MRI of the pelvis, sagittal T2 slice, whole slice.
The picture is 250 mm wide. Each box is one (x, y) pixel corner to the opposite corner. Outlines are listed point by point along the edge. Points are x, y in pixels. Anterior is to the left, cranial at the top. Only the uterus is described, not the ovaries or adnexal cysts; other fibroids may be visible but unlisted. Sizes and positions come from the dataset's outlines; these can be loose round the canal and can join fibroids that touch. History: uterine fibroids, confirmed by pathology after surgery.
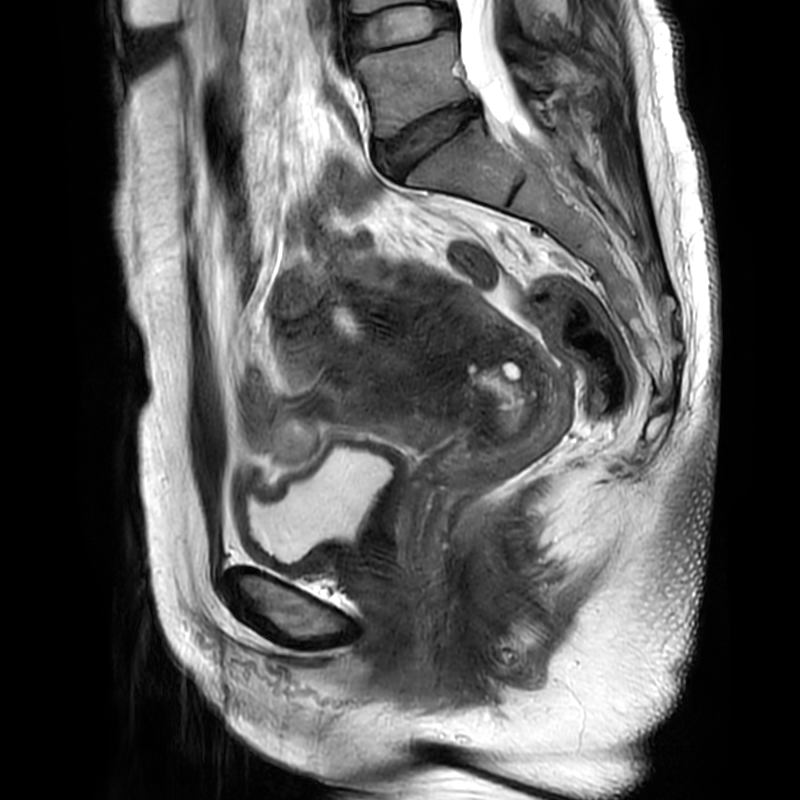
Level: through the endometrial and endocervical canals. The uterus lies anteverted. In this plane the uterus measures 99 x 59 mm, fibroids included. This slice shows at least two fibroids. Fibroid 1: 22 x 15 mm, intramural/subserosal, at the fundus. Fibroid 2: 14 x 10 mm, intramural, in the anterior uterine body, T2 isointense to the myometrium. There is a nabothian cyst of 7 mm.
The whole uterus lies at box (265, 257) to (555, 458).
Endocervical canal: box (474, 366) to (530, 433).
The endometrium is seen at box (333, 307) to (358, 338).
Fibroid 1 occupies box (265, 265) to (325, 315).
Fibroid 2 lies at box (321, 356) to (354, 390).
The nabothian cyst occupies box (503, 362) to (520, 380).